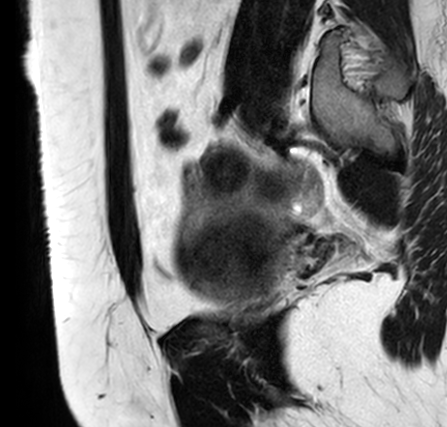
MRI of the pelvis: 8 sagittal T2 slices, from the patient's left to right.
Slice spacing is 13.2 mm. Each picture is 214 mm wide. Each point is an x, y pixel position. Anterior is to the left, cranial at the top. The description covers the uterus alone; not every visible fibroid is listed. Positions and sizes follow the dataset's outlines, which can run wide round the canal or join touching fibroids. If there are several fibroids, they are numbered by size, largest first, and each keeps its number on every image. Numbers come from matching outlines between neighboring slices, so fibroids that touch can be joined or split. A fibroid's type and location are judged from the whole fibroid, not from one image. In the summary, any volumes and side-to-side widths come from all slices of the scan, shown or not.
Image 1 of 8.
Level: through the left lateral part of the uterus. At least three fibroids are seen. Fibroid 2 at (233, 252): 44 x 40 mm, transmural (submucosal/subserosal), in the anterior body. Fibroid 5 at (224, 168): 26 x 23 mm, intramural/subserosal, in the left lateral body just below the fundus. Fibroid 7 at (270, 186): 20 x 12 mm, intramural, in the left lateral body. All are T2 hypointense to the myometrium.
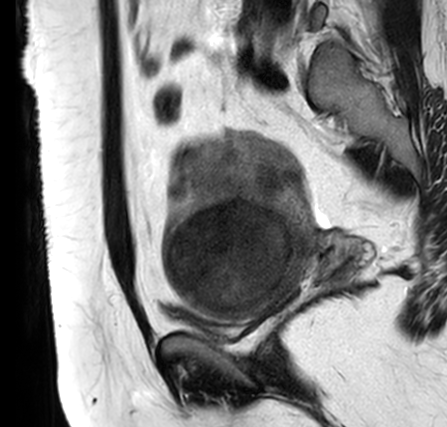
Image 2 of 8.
This image runs through the left lateral part of the uterus, away from the endometrium. Four fibroids are recorded on this image. Fibroid 2 at (230, 256): 61 x 53 mm, transmural (submucosal/subserosal), in the anterior body, T2 hypointense to the myometrium. Fibroid 7 at (269, 184): 17 x 11 mm, intramural, in the left lateral body, T2 hypointense to the myometrium. Fibroid 8 at (176, 192): 27 x 12 mm, intramural/subserosal, at the anterior fundus, T2 hypointense to the myometrium. Fibroid 10 at (289, 176): 7 x 6 mm, intramural, in the posterior uterine body.
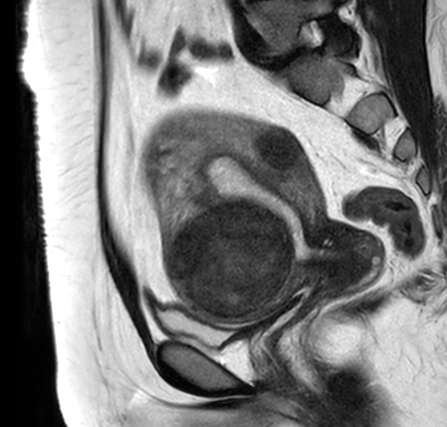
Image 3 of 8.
This image runs through the endometrial canal. This slice shows at least two fibroids. Fibroid 2 at (229, 260): 62 x 55 mm, transmural (submucosal/subserosal), in the anterior body. Fibroid 4 at (279, 147): 23 x 21 mm, intramural/subserosal, in the posterior fundus. Both are hypointense to the myometrium on T2. Fibroid 2 takes up nearly the full thickness of the myometrium, from endometrium to serosa.
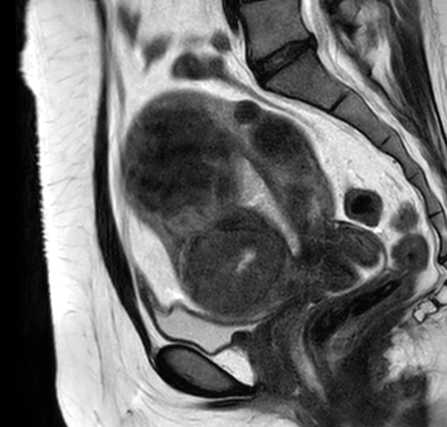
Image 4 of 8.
The slice passes through the endometrial and endocervical canals. This slice shows at least four fibroids. Fibroid 1 at (182, 161): 56 x 53 mm, transmural (submucosal/subserosal), in the fundus, T2 hypointense to the myometrium. Fibroid 2 at (228, 267): 53 x 46 mm, transmural (submucosal/subserosal), in the anterior body. Fibroid 4 at (277, 136): 26 x 22 mm, intramural/subserosal, in the posterior fundus, T2 hypointense to the myometrium. Fibroid 9 at (246, 111): 13 x 12 mm, intramural/subserosal, in the posterior fundus.
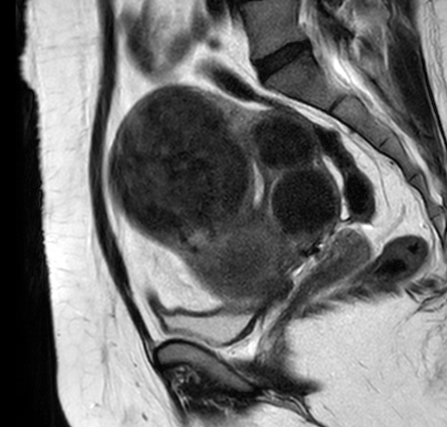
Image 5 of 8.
Level: through the endometrial canal. At least four fibroids are seen. Fibroid 1 at (178, 169): 76 x 68 mm, transmural (submucosal/subserosal), at the fundus, T2 hypointense to the myometrium. Fibroid 3 at (303, 201): 32 x 31 mm, in the posterior uterine body, T2 hypointense to the myometrium. Fibroid 4 at (281, 142): 32 x 25 mm, intramural/subserosal, at the posterior fundus, T2 hypointense to the myometrium. Fibroid 6 at (240, 257): 23 x 20 mm, intramural, in the anterior body just above the isthmus.
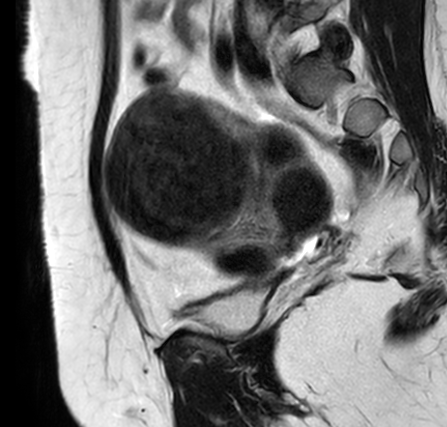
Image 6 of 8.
The slice passes through the right lateral part of the uterus, away from the endometrium. At least four fibroids are seen. Fibroid 1 at (174, 174): 76 x 68 mm, transmural (submucosal/subserosal), at the fundus, T2 hypointense to the myometrium. Fibroid 3 at (300, 200): 32 x 29 mm, in the posterior body, T2 hypointense to the myometrium. Fibroid 4 at (280, 146): 22 x 20 mm, intramural/subserosal, in the posterior fundus, T2 hypointense to the myometrium. Fibroid 6 at (247, 258): 28 x 16 mm, intramural, low in the anterior body, near the isthmus.
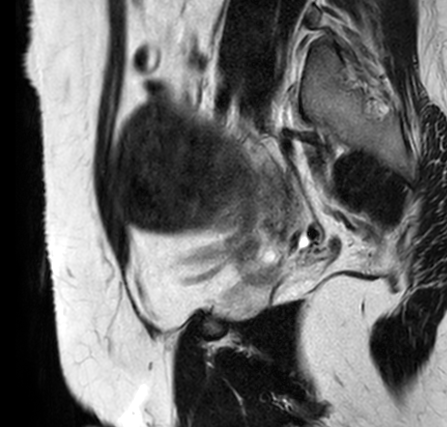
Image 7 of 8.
The slice passes through the right lateral part of the uterus, away from the endometrium. At least one fibroid is seen. Fibroid 1 at (173, 177): 68 x 57 mm, transmural (submucosal/subserosal), at the fundus, T2 hypointense to the myometrium.
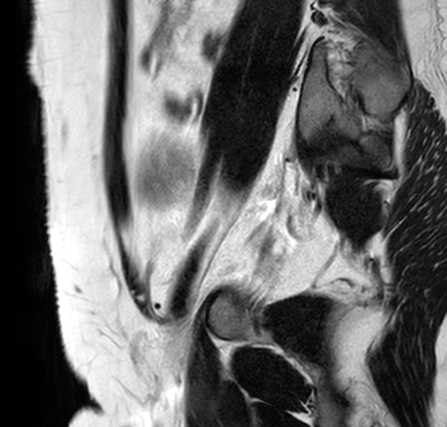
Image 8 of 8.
Level: through the right lateral part of the uterus.
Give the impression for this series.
Uterine size with any fibroids: about 137 x 99 x 106 mm, 610 mL. At least 11 fibroids are recorded. Fibroid 1, the largest (image 6): 76 x 68 x 59 mm, transmural (submucosal/subserosal), in the fundus, T2 hypointense to the myometrium. Fibroid 2 (image 3): 62 x 55 x 53 mm, transmural (submucosal/subserosal), in the anterior uterine body, T2 hypointense to the myometrium. Fibroid 3 (image 5): 32 x 31 x 33 mm, in the posterior uterine body, T2 hypointense to the myometrium. The fibroids together take up about 341 mL. Pathology after surgery confirmed uterine fibroids.